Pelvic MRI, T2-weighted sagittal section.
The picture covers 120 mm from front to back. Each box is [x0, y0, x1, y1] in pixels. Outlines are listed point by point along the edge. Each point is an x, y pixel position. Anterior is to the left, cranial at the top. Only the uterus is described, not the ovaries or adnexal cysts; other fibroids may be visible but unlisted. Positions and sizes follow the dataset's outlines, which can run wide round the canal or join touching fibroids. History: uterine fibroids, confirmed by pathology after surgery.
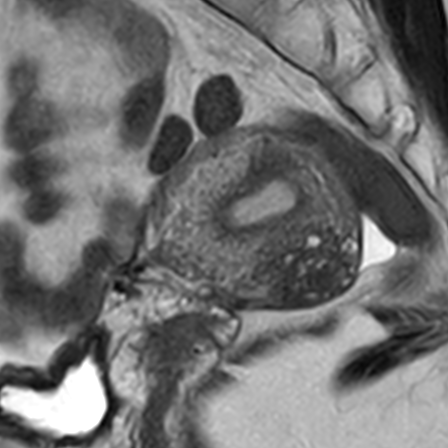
The slice passes through the endometrial canal. A 27 x 21 mm intramural/subserosal leiomyoma is seen in the posterior body just below the fundus at (307, 267).